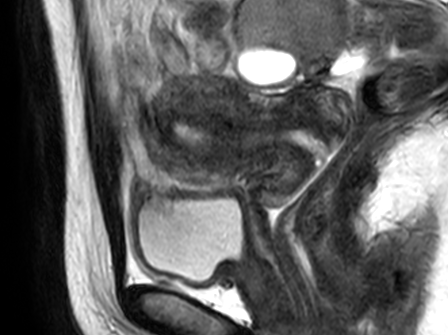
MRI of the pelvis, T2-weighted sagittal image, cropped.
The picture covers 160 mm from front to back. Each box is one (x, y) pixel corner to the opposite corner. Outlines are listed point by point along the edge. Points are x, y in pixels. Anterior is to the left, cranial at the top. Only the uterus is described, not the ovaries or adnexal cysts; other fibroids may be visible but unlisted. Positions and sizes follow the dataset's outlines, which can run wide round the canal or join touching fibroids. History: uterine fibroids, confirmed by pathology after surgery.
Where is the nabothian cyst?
Box (315, 160) to (320, 164).
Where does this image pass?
The plane lies along the endocervical canal and up the endometrial canal.
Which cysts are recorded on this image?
There is a nabothian cyst of 2 mm.
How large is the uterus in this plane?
The uterus is 75 x 46 mm on this image.